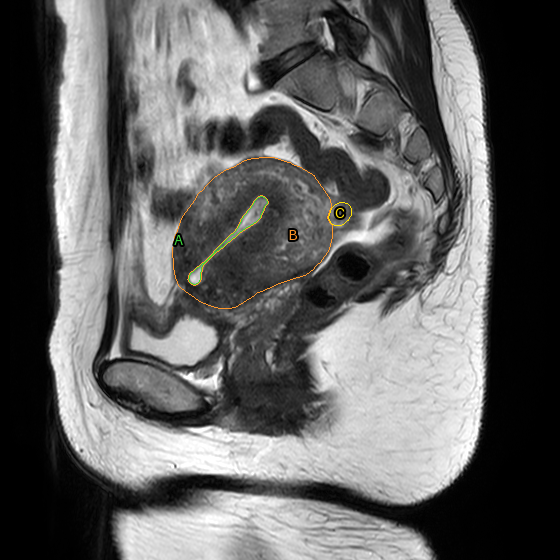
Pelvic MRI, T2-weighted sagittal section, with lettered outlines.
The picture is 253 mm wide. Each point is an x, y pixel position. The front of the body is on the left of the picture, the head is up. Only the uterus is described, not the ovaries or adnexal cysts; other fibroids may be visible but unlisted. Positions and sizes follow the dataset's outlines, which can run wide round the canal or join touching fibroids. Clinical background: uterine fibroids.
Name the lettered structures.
A: endometrial canal
B: myometrium
C: fibroid
The plane lies through the body of the uterus and its endometrium. A fibroid in the posterior fundus at (340, 213) measures 12 x 10 mm. It is about isointense to the myometrium on T2. The endometrium is about 6 mm thick on this image.